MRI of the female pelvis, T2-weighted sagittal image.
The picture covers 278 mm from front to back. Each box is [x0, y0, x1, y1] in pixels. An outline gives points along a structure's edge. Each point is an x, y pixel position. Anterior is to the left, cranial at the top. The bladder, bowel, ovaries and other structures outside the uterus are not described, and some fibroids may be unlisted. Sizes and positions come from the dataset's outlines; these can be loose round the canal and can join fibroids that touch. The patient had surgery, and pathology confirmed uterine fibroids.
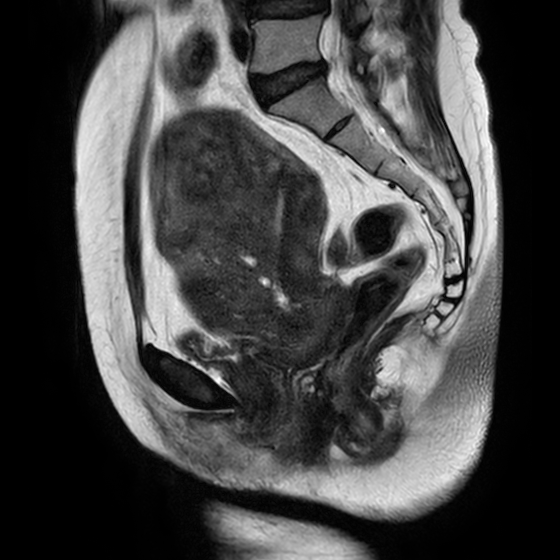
The slice passes through the body of the uterus and its endometrium. At least seven leiomyomas are seen. Leiomyoma 1 at (245, 244): 3.4 x 3.0 cm, in the anterior body, T2 isointense to the myometrium. Leiomyoma 2 at (215, 299): 3.6 x 2.8 cm, intramural/subserosal, low in the anterior body, near the isthmus. Leiomyoma 3 at (203, 166): 3.5 x 2.3 cm, at the anterior fundus, T2 isointense to the myometrium. Leiomyoma 4 at (173, 237): 2.4 x 1.8 cm, T2 isointense to the myometrium. Leiomyoma 5 at (223, 129): 2.6 x 1.1 cm, intramural, at the fundus. Leiomyoma 6 at (309, 212): 1.8 x 1.2 cm, intramural, in the posterior body just below the fundus. Leiomyoma 7 at (180, 134): 1.5 x 0.8 cm, intramural, T2 isointense to the myometrium.